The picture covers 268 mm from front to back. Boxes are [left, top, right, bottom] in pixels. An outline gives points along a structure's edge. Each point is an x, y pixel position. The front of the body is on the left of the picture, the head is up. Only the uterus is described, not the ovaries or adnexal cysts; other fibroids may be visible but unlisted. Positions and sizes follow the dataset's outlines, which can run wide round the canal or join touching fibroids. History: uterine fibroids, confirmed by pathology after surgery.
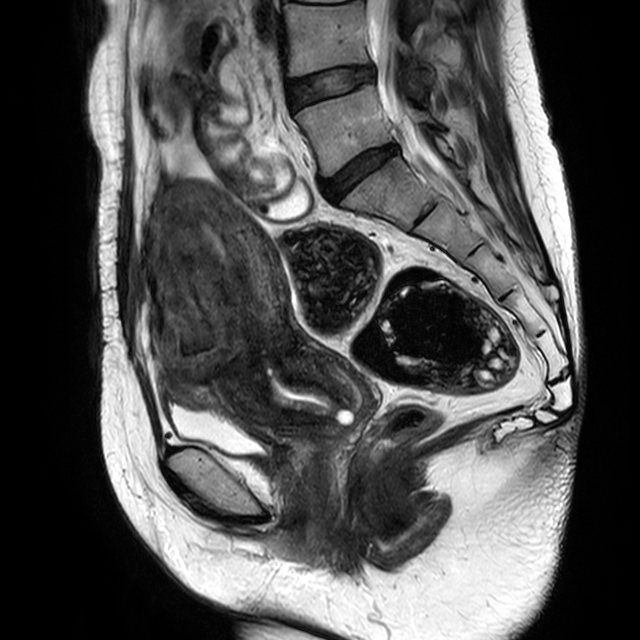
MRI of the pelvis, sagittal T2 slice, whole slice.
The slice passes through the endometrial and endocervical canals. A fibroid in the anterior uterine body measures 37 x 32 mm. It is heterogeneous on T2, with areas of lower and higher signal. An 8 mm nabothian cyst is seen.
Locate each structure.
The uterus with any fibroids occupies outline 179,181 216,188 276,249 293,316 328,353 356,395 353,420 337,438 269,431 240,415 207,384 182,381 162,368 150,334 144,235 153,200.
The endocervical canal lies at outline 267,364 270,365 276,377 283,385 294,388 317,388 333,402 345,408 340,408 335,418 333,418 305,409 279,404 273,397.
Endometrial canal: outline 201,221 208,225 221,240 224,251 223,255 213,244 210,236 201,225.
The fibroid lies at outline 206,306 224,307 237,315 242,326 242,343 236,355 213,378 184,380 174,374 165,360 164,328 176,313.
Nabothian cyst: box [335, 409, 353, 424].